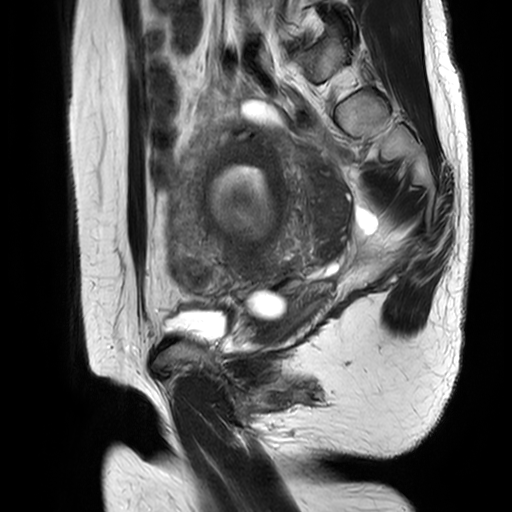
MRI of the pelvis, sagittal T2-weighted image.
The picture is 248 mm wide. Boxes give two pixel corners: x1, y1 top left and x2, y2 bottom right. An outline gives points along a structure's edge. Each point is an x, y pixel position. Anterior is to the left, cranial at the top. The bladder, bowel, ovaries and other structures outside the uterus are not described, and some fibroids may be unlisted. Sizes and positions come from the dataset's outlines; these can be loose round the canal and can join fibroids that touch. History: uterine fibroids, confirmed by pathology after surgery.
This image runs through the endometrial canal. Four fibroids are recorded on this image. Fibroid 1 at (330, 201): 37 x 20 mm, intramural, T2 hypointense to the myometrium. Fibroid 2 at (193, 274): 22 x 14 mm, intramural. Fibroid 3 at (235, 196): 20 x 15 mm, T2 isointense to the myometrium. Fibroid 4 at (329, 250): 15 x 9 mm, intramural/subserosal, T2 hypointense to the myometrium. The distance from fibroid 1 to the endometrium is 18 mm. A 21 mm nabothian cyst is seen.